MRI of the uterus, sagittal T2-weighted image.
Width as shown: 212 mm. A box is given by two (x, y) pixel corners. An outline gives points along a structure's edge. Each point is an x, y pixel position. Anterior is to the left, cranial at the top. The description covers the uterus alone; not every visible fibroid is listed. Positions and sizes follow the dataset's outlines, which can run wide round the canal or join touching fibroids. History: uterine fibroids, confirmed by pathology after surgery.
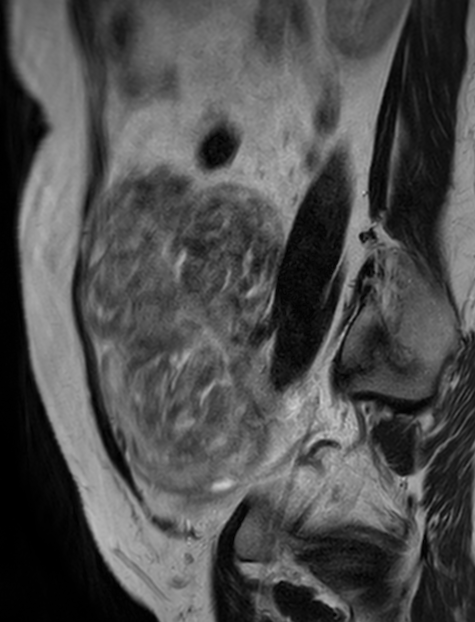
Findings: This image runs through a fibroid, away from the endometrium. A fibroid measures 150 x 97 mm.
Positions:
- Fibroid: box (83, 161)-(280, 491)
Impression: Uterine fibroid, 150 x 97 mm in this plane.